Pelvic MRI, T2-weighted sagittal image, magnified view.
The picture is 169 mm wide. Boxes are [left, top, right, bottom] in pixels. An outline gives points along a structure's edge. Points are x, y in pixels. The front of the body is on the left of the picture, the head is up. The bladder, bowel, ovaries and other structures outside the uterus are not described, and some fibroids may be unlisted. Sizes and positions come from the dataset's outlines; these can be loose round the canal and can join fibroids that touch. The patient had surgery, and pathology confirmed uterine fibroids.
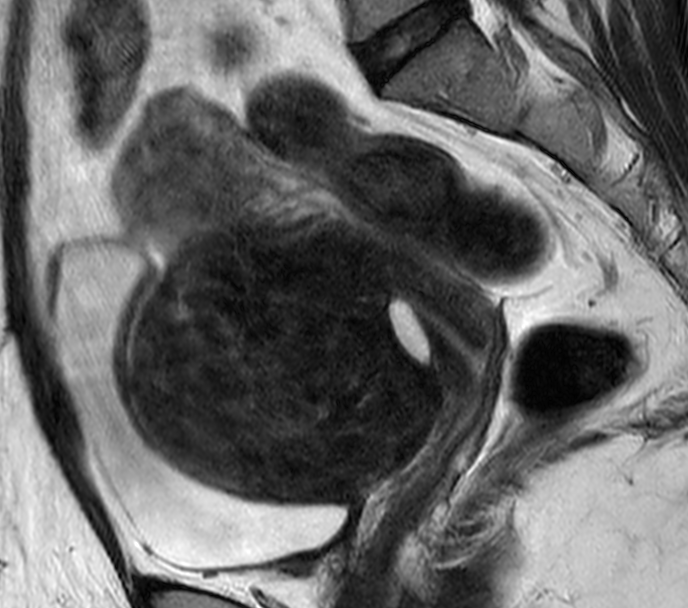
The slice passes through the endocervical canal, with the endometrium out of plane. There is a 7.8 x 6.2 cm leiomyoma. It is T2 hypointense to the myometrium.